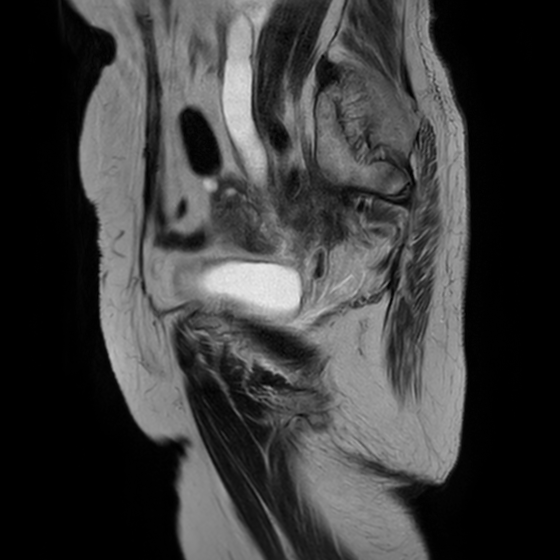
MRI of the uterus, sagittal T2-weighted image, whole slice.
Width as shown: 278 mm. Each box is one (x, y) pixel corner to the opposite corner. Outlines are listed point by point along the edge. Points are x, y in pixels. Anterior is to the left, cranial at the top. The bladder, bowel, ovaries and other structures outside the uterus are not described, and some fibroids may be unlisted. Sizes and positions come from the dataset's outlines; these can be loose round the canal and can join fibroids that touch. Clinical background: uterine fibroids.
The slice passes through the lateral part of the uterus, away from the endometrium.
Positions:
- Whole uterus: box (211, 180) to (280, 253)